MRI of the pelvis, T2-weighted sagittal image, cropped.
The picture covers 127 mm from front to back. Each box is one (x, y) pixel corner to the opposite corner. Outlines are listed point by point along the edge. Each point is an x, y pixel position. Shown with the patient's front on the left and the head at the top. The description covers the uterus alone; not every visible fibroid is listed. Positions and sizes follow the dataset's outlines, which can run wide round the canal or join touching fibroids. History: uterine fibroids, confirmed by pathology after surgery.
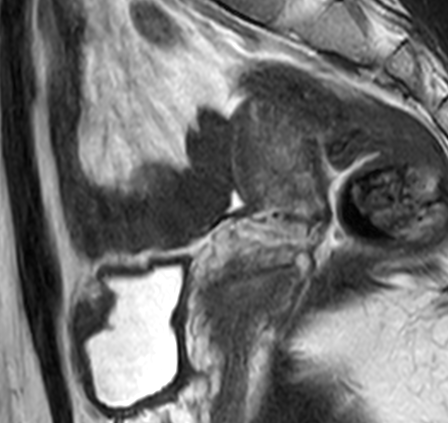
Level: through the lateral part of the uterus.
Positions:
- Whole uterus: box (231, 97) to (329, 218)